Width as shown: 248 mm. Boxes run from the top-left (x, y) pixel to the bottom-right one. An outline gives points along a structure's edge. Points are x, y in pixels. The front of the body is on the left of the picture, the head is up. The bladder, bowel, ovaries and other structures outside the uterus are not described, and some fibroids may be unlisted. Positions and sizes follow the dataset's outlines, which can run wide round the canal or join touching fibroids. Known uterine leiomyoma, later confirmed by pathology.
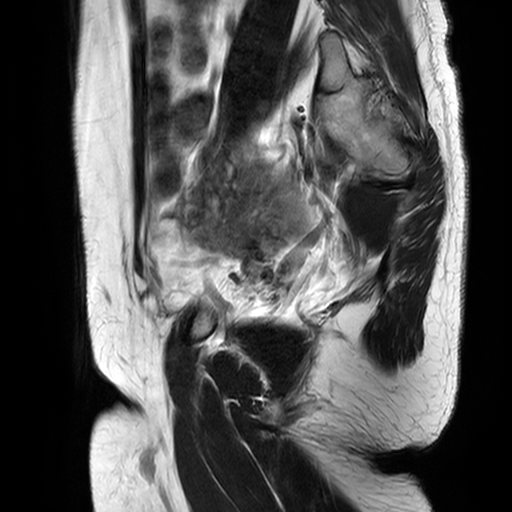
MRI of the uterus, T2-weighted sagittal image, full field of view.
Level: through the lateral part of the uterus, away from the endometrium.
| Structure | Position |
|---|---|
| whole uterus | box (193, 161) to (308, 256) |